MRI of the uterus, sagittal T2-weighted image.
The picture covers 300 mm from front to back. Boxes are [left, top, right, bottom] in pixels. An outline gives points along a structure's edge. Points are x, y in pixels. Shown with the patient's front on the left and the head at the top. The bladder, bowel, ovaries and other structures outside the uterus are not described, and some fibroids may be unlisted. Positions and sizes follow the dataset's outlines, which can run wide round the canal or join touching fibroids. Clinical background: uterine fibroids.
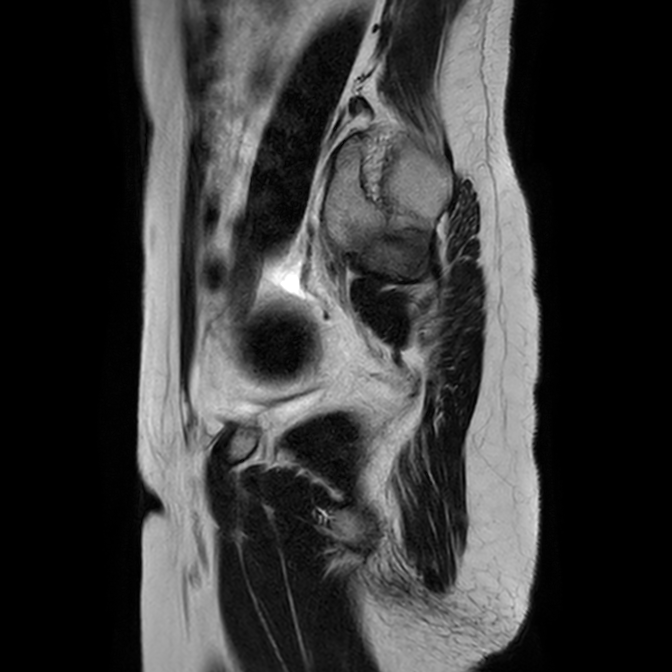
This image runs through the lateral part of the uterus, away from the endometrium. There is a 35 x 32 mm fibroid. It is hypointense to the myometrium on T2.
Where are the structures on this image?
Uterus with any fibroids: box [233, 303, 321, 390].
The fibroid is seen at box [239, 312, 313, 379].